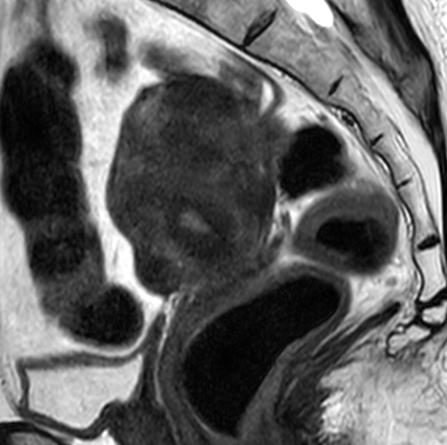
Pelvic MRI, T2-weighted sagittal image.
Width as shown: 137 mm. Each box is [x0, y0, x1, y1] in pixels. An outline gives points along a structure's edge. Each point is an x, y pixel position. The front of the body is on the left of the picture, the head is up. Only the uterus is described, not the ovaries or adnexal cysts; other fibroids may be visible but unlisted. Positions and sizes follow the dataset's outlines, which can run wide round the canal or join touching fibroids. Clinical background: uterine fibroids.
The slice passes through the isthmus, with most of the endometrium out of plane. This slice shows at least three leiomyomas. Leiomyoma 1: 26 x 16 mm, intramural/subserosal, T2 hypointense to the myometrium. Leiomyoma 2: 20 x 13 mm, intramural/subserosal. Leiomyoma 3: 18 x 12 mm, intramural/subserosal.
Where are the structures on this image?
The uterus with any fibroids lies at outline 172,73 216,78 252,107 268,141 274,194 254,256 202,287 164,295 137,278 134,248 111,215 107,182 126,109.
The canal at the isthmus is seen at box [177, 205, 220, 237].
Leiomyoma 1 lies at outline 172,73 196,73 227,84 238,101 238,118 227,120 189,112 159,98.
Leiomyoma 2 is seen at outline 237,161 249,161 271,183 273,207 268,216 257,216 232,196 237,188 234,177.
Leiomyoma 3 occupies outline 144,245 182,270 177,290 164,295 152,290 137,278 136,251.